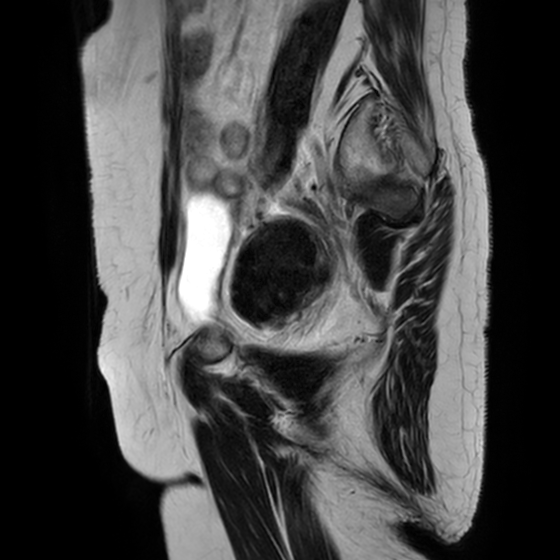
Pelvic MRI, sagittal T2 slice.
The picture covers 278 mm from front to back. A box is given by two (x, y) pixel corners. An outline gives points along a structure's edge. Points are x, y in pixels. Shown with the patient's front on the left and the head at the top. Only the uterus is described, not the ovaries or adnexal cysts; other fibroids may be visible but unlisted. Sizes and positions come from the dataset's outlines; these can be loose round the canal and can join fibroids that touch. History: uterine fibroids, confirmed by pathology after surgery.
Findings: The slice passes through a fibroid, away from the endometrium. A myoma measures 6.0 x 4.8 cm. It is hypointense to the myometrium on T2.
Structures:
- Myoma: box (229, 218)-(338, 330)
Impression: Uterine myoma, 6.0 x 4.8 cm in this plane.